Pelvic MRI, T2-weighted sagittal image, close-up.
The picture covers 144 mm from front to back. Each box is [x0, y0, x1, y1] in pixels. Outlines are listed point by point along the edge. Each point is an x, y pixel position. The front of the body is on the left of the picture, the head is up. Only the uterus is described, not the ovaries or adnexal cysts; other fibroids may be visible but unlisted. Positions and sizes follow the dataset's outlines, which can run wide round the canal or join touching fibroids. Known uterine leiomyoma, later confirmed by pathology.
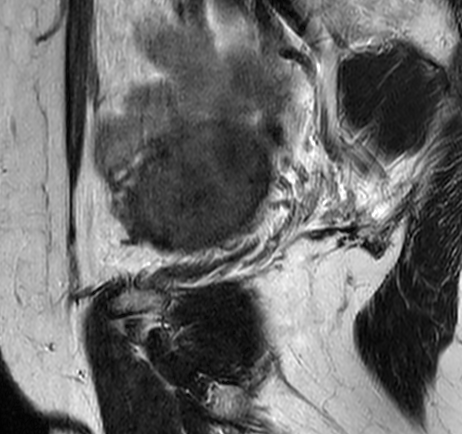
This image runs through a fibroid, away from the endometrium. There is a 44 x 37 mm leiomyoma.
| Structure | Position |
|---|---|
| leiomyoma | box [136, 122, 269, 246] |